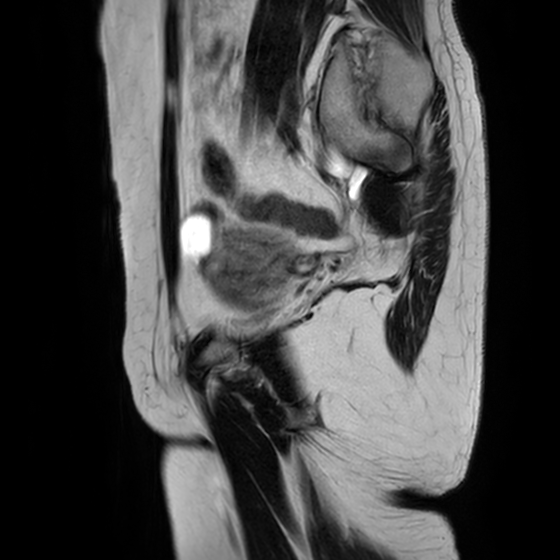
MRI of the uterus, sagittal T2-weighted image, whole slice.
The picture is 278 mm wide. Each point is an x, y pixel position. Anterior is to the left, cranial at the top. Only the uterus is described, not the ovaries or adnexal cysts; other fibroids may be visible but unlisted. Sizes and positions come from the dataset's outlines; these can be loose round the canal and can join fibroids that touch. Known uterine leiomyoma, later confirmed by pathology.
The slice passes through the lateral part of the uterus.
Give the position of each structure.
The myometrium is seen at (249, 269).